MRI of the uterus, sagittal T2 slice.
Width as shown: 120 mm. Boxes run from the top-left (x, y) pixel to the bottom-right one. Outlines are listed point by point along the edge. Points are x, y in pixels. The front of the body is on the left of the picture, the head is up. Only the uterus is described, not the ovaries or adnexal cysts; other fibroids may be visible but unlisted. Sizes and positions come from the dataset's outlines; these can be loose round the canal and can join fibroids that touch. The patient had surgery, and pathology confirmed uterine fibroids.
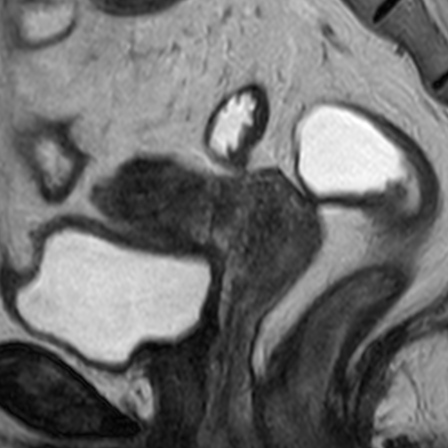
Level: through the lateral part of the uterus.
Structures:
- Whole uterus: box (89, 155) to (308, 270)